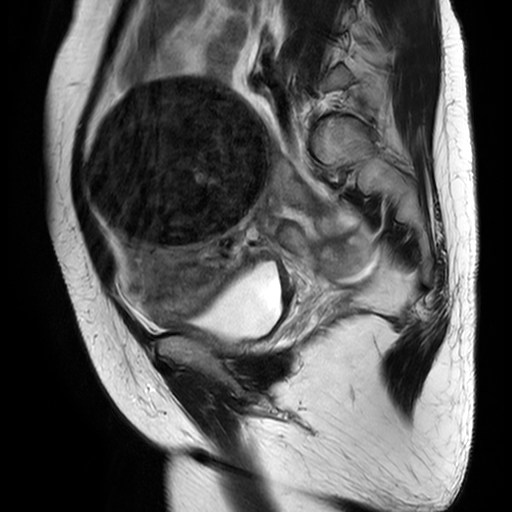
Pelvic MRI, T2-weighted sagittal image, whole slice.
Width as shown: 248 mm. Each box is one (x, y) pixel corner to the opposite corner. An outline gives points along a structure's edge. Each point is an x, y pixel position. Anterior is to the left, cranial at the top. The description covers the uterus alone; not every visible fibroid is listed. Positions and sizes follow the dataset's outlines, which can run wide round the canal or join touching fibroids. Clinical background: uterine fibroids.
The slice passes through the lateral part of the uterus. A leiomyoma measures 9.1 x 8.4 cm. It is T2 hypointense to the myometrium.
The uterus occupies outline 181,78 221,83 251,104 273,137 274,173 271,197 247,238 245,257 189,309 161,315 134,301 123,245 91,198 85,163 98,127 132,87.
The leiomyoma is seen at outline 181,78 221,83 251,104 267,143 265,184 254,208 227,232 188,242 136,242 116,232 97,210 85,178 87,155 98,127 132,87.